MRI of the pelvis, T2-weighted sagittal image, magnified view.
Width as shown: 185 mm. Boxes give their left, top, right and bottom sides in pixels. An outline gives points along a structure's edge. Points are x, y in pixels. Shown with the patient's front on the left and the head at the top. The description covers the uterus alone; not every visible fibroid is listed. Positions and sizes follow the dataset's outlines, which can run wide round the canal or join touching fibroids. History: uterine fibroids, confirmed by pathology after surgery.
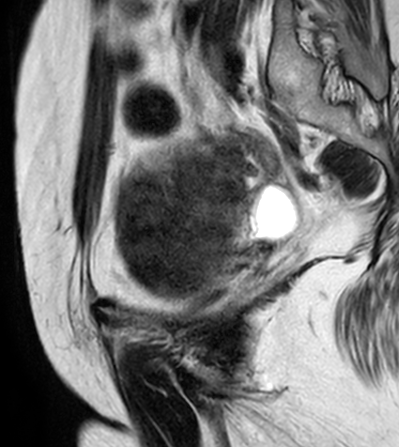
The plane lies through the lateral part of the uterus. At least three fibroids are seen. Fibroid 1: 38 x 25 mm, intramural, T2 hypointense to the myometrium. Fibroid 2: 31 x 22 mm, intramural. Fibroid 3: 21 x 14 mm, intramural, T2 hypointense to the myometrium.
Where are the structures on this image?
The uterus with any fibroids is seen at outline (187, 143) (220, 150) (242, 168) (250, 193) (249, 244) (243, 266) (230, 279) (193, 294) (161, 299) (132, 275) (116, 245) (117, 193) (140, 157) (157, 148).
Fibroid 1 is seen at outline (137, 184) (159, 187) (166, 199) (166, 247) (163, 257) (154, 263) (133, 263) (122, 248) (121, 202) (127, 188).
Fibroid 2 occupies outline (195, 154) (217, 156) (234, 164) (243, 180) (241, 195) (231, 200) (209, 200) (192, 195) (184, 187) (180, 172) (186, 158).
Fibroid 3 lies at outline (193, 262) (199, 263) (203, 268) (205, 272) (204, 280) (195, 289) (188, 291) (169, 291) (164, 284) (166, 276) (180, 264).